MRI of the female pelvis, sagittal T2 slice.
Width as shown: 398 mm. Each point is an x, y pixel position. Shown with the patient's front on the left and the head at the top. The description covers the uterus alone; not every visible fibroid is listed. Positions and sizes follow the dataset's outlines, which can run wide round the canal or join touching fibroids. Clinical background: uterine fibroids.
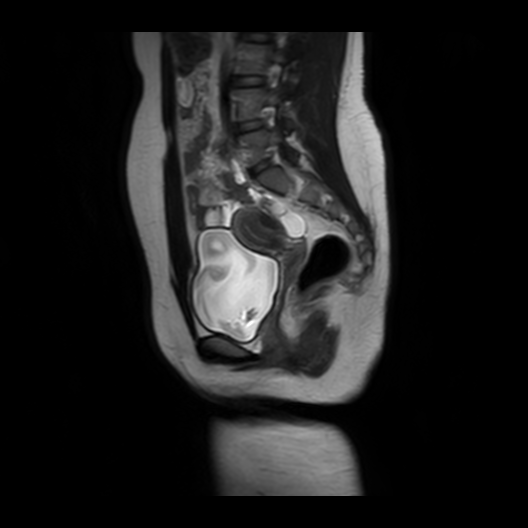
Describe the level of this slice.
Level: through the body of the uterus and its endometrium.
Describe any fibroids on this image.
There is a 1.5 x 0.9 cm intramural fibroid in the posterior uterine body at (265, 220). The distance from it to the endometrium is 9 mm. It is hypointense to the myometrium on T2.
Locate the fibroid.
(265, 220).
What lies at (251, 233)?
Endometrium.